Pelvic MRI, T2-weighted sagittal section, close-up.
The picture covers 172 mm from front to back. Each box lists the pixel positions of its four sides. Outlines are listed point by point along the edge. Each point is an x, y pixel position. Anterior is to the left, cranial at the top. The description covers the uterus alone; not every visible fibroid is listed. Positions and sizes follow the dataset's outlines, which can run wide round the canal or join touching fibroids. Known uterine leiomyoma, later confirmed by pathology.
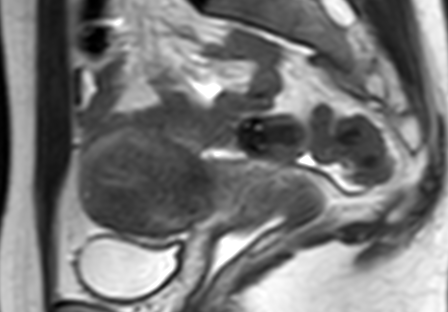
This image runs through the body of the uterus and its endometrium.
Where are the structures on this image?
The uterus is seen at box left=77, top=128, right=321, bottom=239.
The endometrium occupies box left=100, top=167, right=146, bottom=186.